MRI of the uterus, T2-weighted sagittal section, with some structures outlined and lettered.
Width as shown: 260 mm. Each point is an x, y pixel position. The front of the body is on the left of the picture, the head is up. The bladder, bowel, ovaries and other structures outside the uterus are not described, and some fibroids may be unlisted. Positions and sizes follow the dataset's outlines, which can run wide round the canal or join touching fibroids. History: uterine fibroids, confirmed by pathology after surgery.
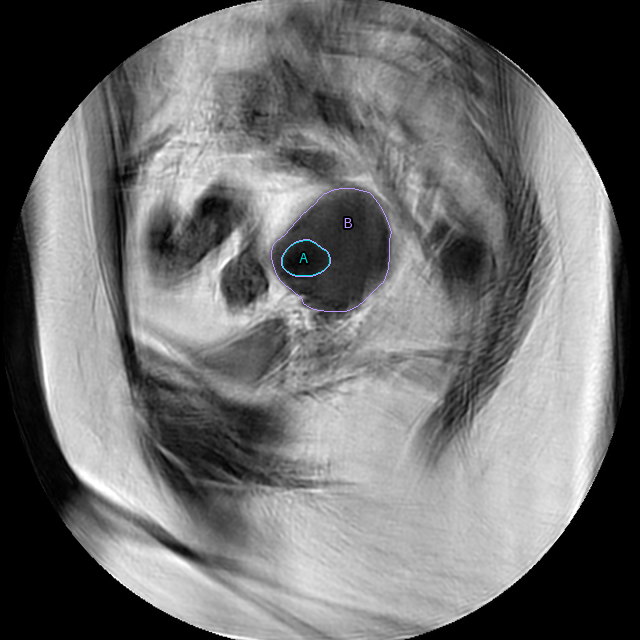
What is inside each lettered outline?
A: fibroid
B: myometrium
The plane lies through the lateral part of the uterus, away from the endometrium. There is a 20 x 15 mm intramural fibroid at (304, 258). It is hypointense to the myometrium on T2.